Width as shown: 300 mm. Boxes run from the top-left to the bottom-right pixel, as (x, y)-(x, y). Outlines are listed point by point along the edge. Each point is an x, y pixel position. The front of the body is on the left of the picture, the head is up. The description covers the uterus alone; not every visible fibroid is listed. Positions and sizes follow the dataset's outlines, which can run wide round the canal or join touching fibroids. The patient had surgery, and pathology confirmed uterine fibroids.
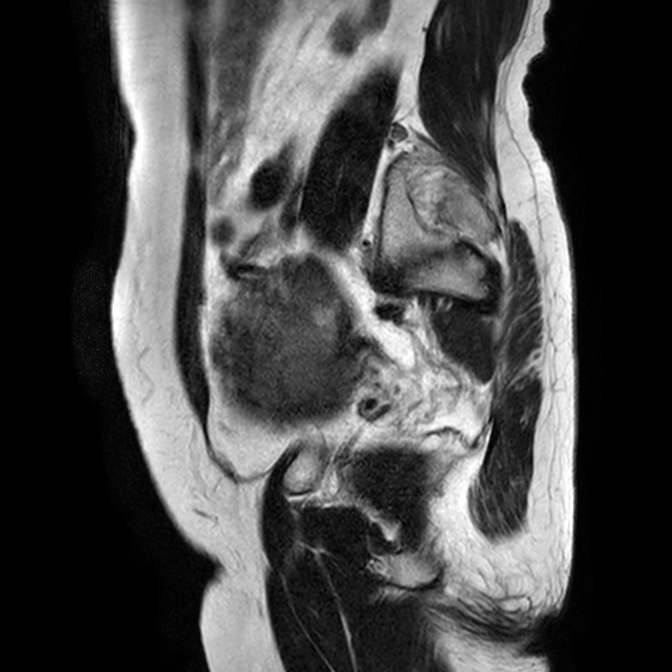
MRI of the uterus, sagittal T2-weighted image, whole slice.
Level: through the lateral part of the uterus. A 46 x 40 mm leiomyoma is seen. This slice cuts it off-center. It is about isointense to the myometrium on T2.